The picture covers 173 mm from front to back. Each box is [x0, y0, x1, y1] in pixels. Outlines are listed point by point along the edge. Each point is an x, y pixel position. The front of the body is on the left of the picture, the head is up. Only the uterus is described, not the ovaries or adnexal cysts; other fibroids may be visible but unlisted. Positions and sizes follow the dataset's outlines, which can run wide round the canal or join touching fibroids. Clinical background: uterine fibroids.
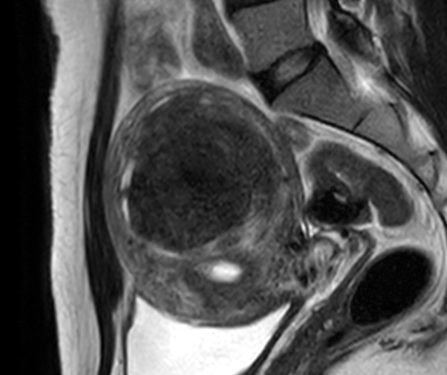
MRI of the pelvis, T2-weighted sagittal section, cropped.
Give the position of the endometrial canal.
Box [191, 259, 241, 282].
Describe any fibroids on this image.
There is a 65 x 63 mm leiomyoma in the posterior body and fundus. It is hypointense to the myometrium on T2.
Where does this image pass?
Level: through the body of the uterus and its endometrium.
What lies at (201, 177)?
Leiomyoma.